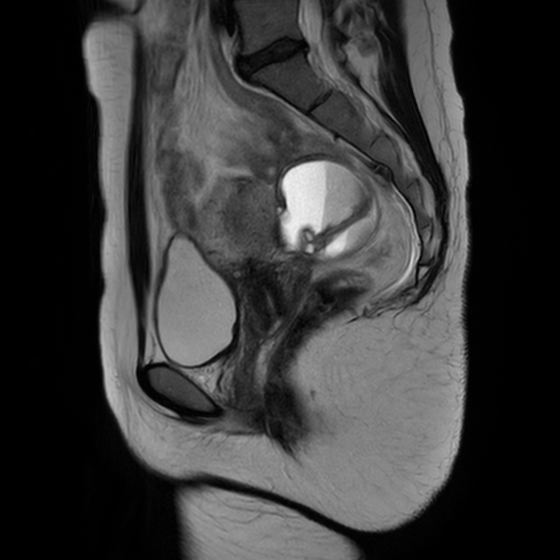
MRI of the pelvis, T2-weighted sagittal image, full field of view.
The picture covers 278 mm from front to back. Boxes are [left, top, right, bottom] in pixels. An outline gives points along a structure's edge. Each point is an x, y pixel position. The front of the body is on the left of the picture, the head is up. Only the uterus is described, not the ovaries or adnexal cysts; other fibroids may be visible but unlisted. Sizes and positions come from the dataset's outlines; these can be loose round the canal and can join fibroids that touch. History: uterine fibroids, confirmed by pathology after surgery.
Level: through the cervix and its canal but beside the endometrium.
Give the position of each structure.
The whole uterus lies at outline 228,172 252,175 270,191 275,246 293,276 288,316 279,327 264,333 250,323 239,282 211,260 203,247 201,199 208,184.
The endocervical canal is seen at outline 265,288 271,295 275,311 280,318 280,326 277,328 273,326 272,316 267,306.